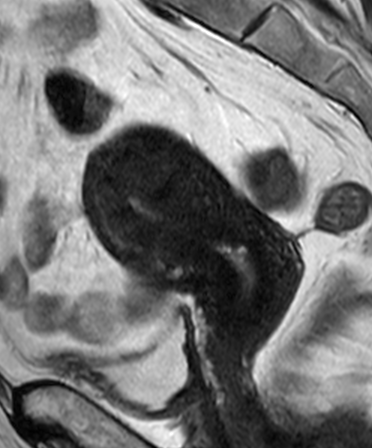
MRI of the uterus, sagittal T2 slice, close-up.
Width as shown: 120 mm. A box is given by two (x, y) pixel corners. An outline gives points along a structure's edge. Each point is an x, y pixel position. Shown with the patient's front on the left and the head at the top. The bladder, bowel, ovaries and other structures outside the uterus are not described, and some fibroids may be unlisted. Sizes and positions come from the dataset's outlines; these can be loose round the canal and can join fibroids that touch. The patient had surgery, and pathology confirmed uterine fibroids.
The plane lies through the endocervical canal and the edge of the endometrial canal. A 3 mm nabothian cyst is seen.
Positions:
- Uterus: outline (134, 125) (183, 135) (237, 194) (284, 230) (296, 255) (287, 303) (240, 357) (212, 351) (191, 291) (134, 278) (86, 221) (84, 164)
- Endocervical canal: outline (212, 243) (239, 248) (240, 252) (246, 252) (254, 267) (249, 296) (243, 294) (242, 278) (234, 264)
- Endometrial canal: outline (129, 197) (134, 197) (137, 198) (144, 209) (159, 215) (161, 218) (150, 216) (149, 215) (146, 215) (140, 210) (137, 210) (128, 200)
- Nabothian cyst: box (240, 246)-(247, 251)